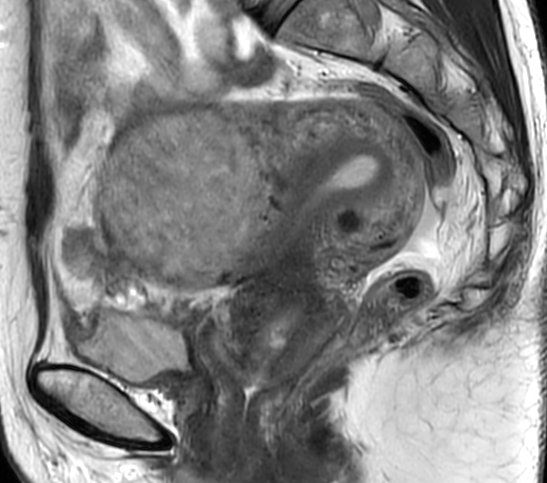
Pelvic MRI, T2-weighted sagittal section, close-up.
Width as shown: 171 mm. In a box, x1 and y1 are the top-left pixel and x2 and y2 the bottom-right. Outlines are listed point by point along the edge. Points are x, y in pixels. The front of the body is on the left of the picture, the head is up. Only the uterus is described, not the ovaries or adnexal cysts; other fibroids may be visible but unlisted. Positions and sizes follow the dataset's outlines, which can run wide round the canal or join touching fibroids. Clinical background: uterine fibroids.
Findings: This image runs through the endometrial and endocervical canals. In this plane the uterus measures 101 x 92 mm, fibroids included. This slice shows at least two fibroids. Fibroid 1: 56 x 52 mm, intramural/subserosal, in the anterior uterine body, intermediate T2 signal. Fibroid 2: 8 x 7 mm, in the posterior uterine body. Fibroid 1 lies mostly within the myometrium and has a subserosal part. Endometrial thickness is about 8 mm here. There is a nabothian cyst of 6 mm.
Positions:
- Uterus: box x1=104 y1=102 x2=424 y2=387
- Endocervical canal: outline 289,309 299,311 300,321 285,343 283,338 277,338 267,345 273,349 281,349 271,362 263,384 260,387 251,387 251,370 256,366 255,355 259,331
- Endometrial canal: outline 360,155 369,155 375,160 377,165 375,174 360,185 334,189 320,197 288,239 301,216 302,205 343,164
- Fibroid 1: box x1=104 y1=111 x2=270 y2=287
- Fibroid 2: box x1=337 y1=211 x2=358 y2=233
- Nabothian cyst: box x1=268 y1=339 x2=284 y2=349
Impression: Uterine fibroids; the largest on this image measures 56 x 52 mm.